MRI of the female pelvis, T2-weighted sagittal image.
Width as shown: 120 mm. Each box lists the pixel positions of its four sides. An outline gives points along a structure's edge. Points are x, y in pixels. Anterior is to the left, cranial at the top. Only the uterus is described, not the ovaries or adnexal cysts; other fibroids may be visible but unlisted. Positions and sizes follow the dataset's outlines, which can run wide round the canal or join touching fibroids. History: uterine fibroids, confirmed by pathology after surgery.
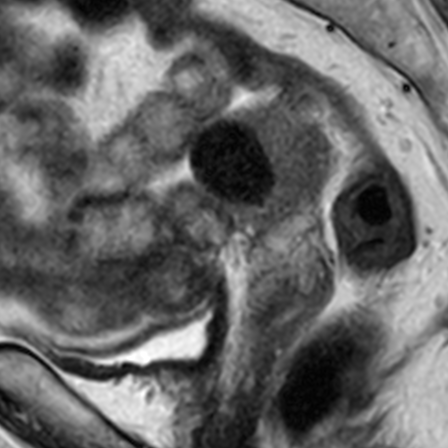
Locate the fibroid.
Box left=193, top=120, right=273, bottom=206.
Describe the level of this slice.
This image runs through the lateral part of the uterus, away from the endometrium.
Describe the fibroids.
An intramural/subserosal fibroid at (228, 160) measures 2.6 x 2.0 cm. It bulges the serosal contour. On T2 it is hypointense relative to the myometrium.